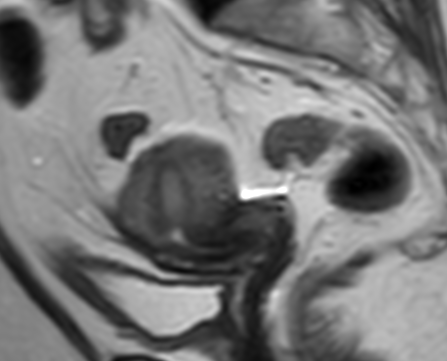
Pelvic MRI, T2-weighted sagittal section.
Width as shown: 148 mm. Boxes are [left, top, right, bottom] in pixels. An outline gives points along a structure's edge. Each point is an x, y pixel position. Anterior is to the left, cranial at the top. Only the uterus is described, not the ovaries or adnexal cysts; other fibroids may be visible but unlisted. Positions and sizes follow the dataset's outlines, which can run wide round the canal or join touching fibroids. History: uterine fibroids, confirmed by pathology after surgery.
This image runs through the endometrial canal. This slice shows at least two fibroids. Fibroid 1 at (207, 157): 1.5 x 1.2 cm, intramural/subserosal, at the posterior fundus, T2 isointense to the myometrium. Fibroid 2 at (135, 212): 8 x 7 mm, in the anterior body. Fibroid 1 lies mostly within the myometrium and has a subserosal part. Endometrial thickness is about 6 mm here.